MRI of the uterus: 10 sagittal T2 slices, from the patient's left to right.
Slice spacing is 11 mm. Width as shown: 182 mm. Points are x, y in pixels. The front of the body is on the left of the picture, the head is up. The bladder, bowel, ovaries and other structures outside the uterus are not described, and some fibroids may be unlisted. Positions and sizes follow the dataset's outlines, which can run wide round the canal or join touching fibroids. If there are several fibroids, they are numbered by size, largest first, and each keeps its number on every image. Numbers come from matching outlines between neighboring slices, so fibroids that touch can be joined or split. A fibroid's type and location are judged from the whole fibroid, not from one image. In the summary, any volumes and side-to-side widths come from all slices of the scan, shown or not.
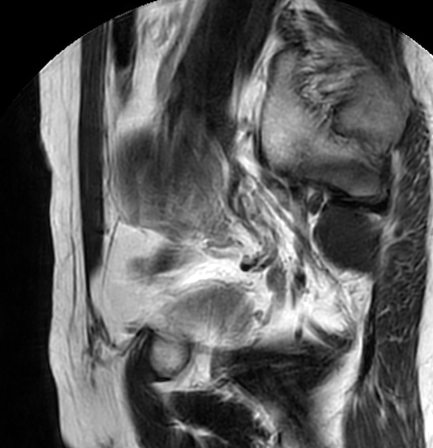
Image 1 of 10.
This image runs through the left lateral part of the uterus. One myoma is recorded on this image. Myoma 1 at (158, 174): 13 x 12 mm, in the left lateral body and fundus, T2 hypointense to the myometrium.
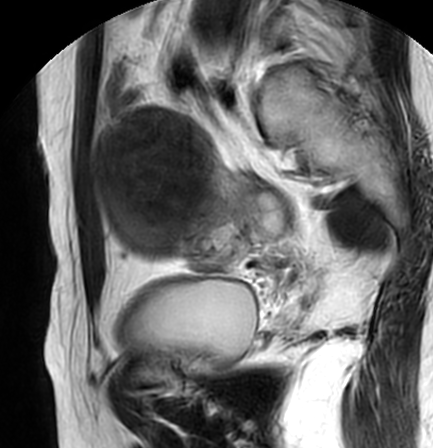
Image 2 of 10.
This image runs through the left lateral part of the uterus, away from the endometrium. One myoma is recorded on this image. Myoma 1 at (152, 165): 49 x 42 mm, intramural/subserosal, in the left lateral body and fundus, T2 hypointense to the myometrium.
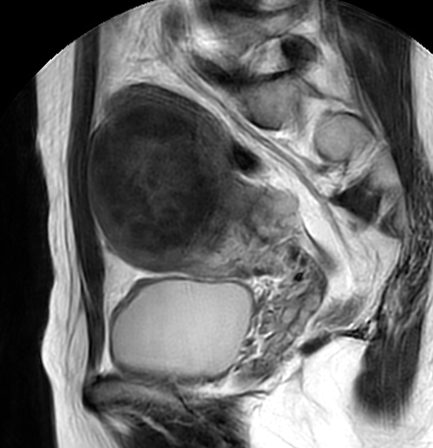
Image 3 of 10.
The slice passes through the left lateral part of the uterus, away from the endometrium. At least one myoma is seen. Myoma 1 at (155, 187): 62 x 54 mm, intramural/subserosal, in the left lateral body and fundus, T2 hypointense to the myometrium.
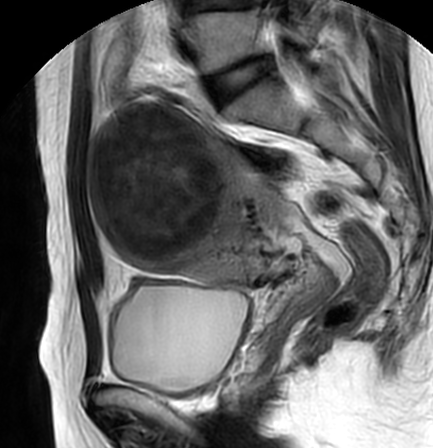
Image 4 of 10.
Level: through the left lateral part of the uterus. One myoma is recorded on this image. Myoma 1 at (163, 187): 67 x 54 mm, intramural/subserosal, in the left lateral body and fundus, T2 hypointense to the myometrium.
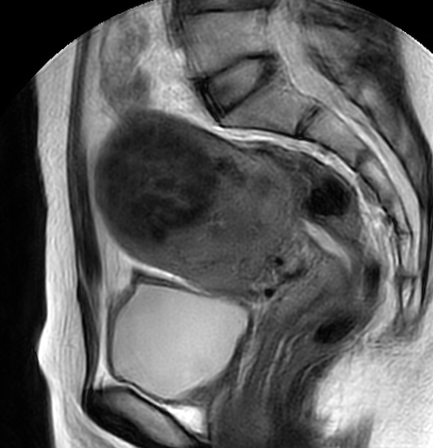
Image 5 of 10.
Level: through the left lateral part of the uterus, away from the endometrium. One myoma is recorded on this image. Myoma 1 at (154, 181): 53 x 50 mm, intramural/subserosal, in the left lateral body and fundus, T2 hypointense to the myometrium.
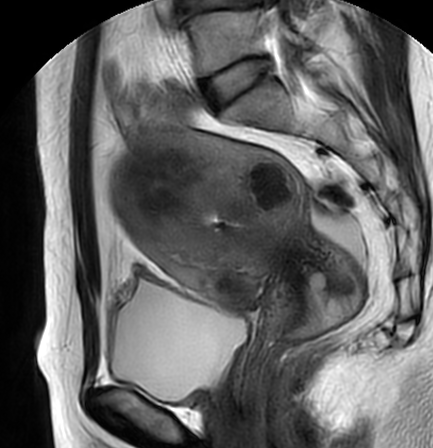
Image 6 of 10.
The plane lies along the endocervical canal and up the endometrial canal. This slice shows at least three myomas. Myoma 1 at (161, 176): 33 x 31 mm, in the left lateral body and fundus, T2 hypointense to the myometrium. Myoma 3 at (268, 182): 21 x 18 mm, intramural, in the posterior body, T2 hypointense to the myometrium. Myoma 5 at (225, 285): 9 x 7 mm, intramural, low in the anterior body, near the isthmus. This slice cuts myoma 1 off-center. A 9 mm nabothian cyst is seen.
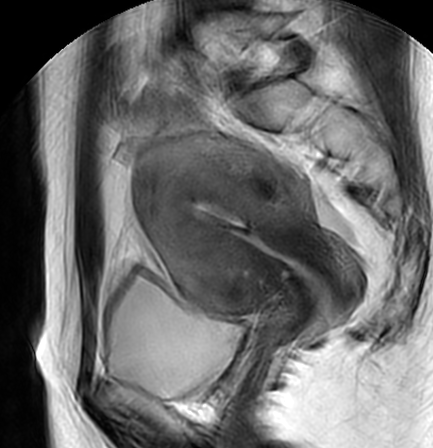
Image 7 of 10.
Level: through the endometrial and endocervical canals. Two myomas are recorded on this image. Myoma 3 at (266, 190): 11 x 10 mm, in the posterior uterine body, T2 hypointense to the myometrium. Myoma 4 at (236, 293): 8 x 6 mm, intramural, in the anterior body just above the isthmus.
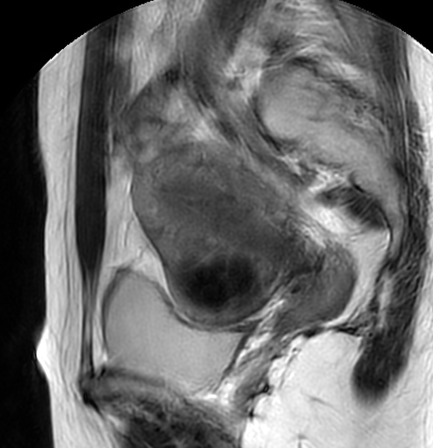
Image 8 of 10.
This image runs through the right lateral part of the uterus, away from the endometrium. One myoma is recorded on this image. Myoma 2 at (230, 277): 31 x 21 mm, intramural/subserosal, in the anterior body just above the isthmus, T2 hypointense to the myometrium.
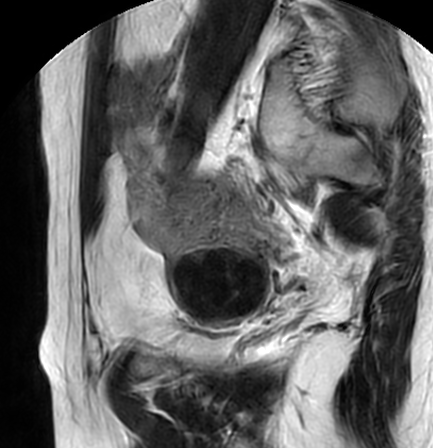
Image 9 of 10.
The slice passes through the right lateral part of the uterus, away from the endometrium. At least one myoma is seen. Myoma 2 at (213, 283): 40 x 32 mm, intramural/subserosal, low in the anterior body, near the isthmus, T2 hypointense to the myometrium.
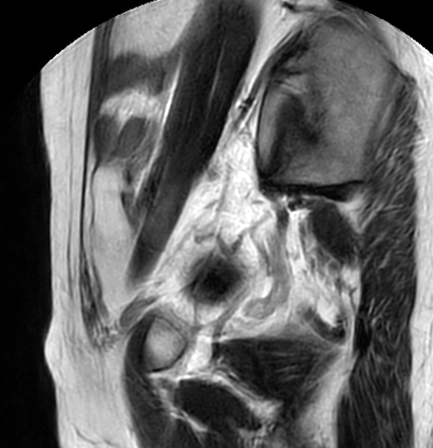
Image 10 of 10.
The plane lies through the right lateral part of the uterus. One myoma is recorded on this image. Myoma 2 at (217, 282): 17 x 13 mm, low in the anterior body, near the isthmus, T2 hypointense to the myometrium.
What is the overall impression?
- The uterus lies anteverted.
- With any fibroids the uterus measures about 120 x 69 x 104 mm (two sagittal diameters x width) and 440 mL.
- At least five myomas are recorded.
- Myoma 1, the largest (image 4): 67 x 54 x 60 mm, intramural/subserosal, in the left lateral body and fundus, T2 hypointense to the myometrium.
- Myoma 2 (image 9): 40 x 32 x 33 mm, intramural/subserosal, low in the anterior body, near the isthmus, T2 hypointense to the myometrium.
- Myoma 3 (image 6): 21 x 18 x 22 mm, intramural, in the posterior body, T2 hypointense to the myometrium.
- Total myoma volume is about 129 mL.
- One nabothian cyst of 9 mm.
- The diagnosis of leiomyoma was confirmed by pathology.